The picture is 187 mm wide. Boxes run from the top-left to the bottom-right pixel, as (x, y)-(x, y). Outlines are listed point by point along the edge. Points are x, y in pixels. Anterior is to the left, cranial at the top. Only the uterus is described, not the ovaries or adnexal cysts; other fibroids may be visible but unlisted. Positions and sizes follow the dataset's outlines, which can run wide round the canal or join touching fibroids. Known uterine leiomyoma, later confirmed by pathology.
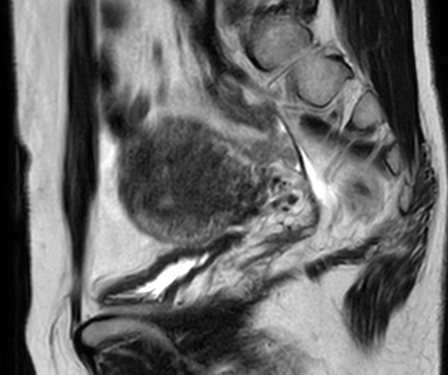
Pelvic MRI, T2-weighted sagittal image.
The plane lies through the edge of the endometrial canal.
The uterus with any fibroids is seen at outline (179, 117) (197, 118) (232, 138) (267, 179) (258, 201) (201, 247) (174, 245) (143, 233) (118, 197) (122, 144) (145, 125).
The endometrial canal is seen at box (158, 194)-(172, 209).